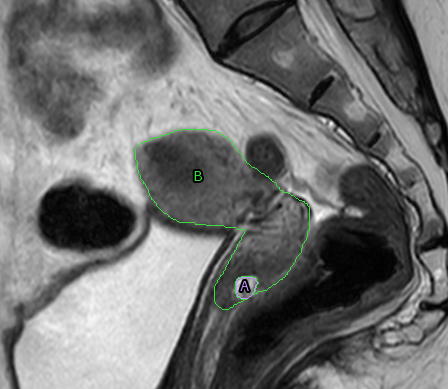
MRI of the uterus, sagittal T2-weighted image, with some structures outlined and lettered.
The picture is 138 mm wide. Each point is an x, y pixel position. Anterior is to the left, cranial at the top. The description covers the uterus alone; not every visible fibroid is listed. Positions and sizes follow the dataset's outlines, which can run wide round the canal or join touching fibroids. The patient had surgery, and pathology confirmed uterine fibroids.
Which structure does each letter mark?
A: endocervical canal
B: myometrium and cervical stroma
Level: through the cervix and its canal but beside the endometrium.